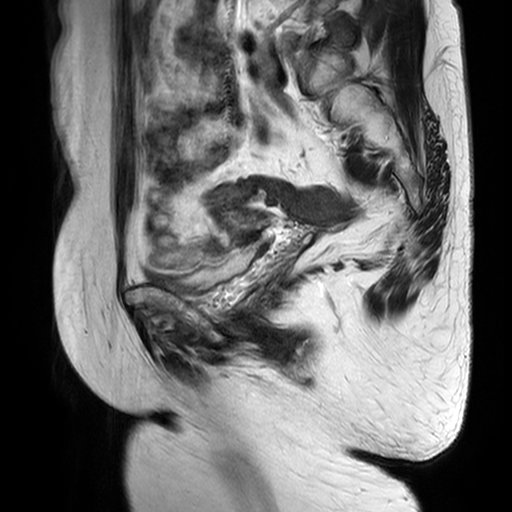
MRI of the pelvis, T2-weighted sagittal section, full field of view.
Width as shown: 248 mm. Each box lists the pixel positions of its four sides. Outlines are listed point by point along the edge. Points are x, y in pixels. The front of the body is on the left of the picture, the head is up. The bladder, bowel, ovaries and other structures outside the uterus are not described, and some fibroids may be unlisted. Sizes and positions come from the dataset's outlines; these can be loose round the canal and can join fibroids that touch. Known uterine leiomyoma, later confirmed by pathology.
Level: through the lateral part of the uterus, away from the endometrium.
[{"name": "uterus with any fibroids", "at": "box left=210, top=208, right=276, bottom=241"}]